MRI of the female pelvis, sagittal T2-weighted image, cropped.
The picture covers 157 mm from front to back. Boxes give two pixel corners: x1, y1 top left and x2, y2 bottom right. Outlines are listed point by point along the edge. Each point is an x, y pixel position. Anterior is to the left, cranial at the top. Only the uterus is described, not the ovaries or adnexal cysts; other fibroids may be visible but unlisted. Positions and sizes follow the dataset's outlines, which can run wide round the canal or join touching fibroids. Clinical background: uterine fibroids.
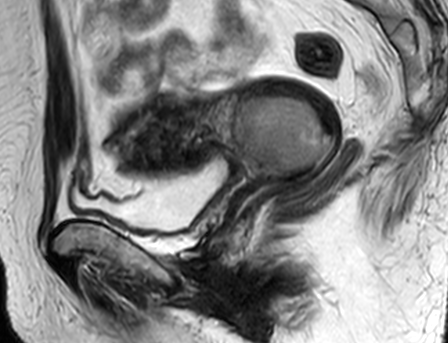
The slice passes through the lateral part of the uterus. There is a 35 x 29 mm fibroid. It is of intermediate signal on T2.